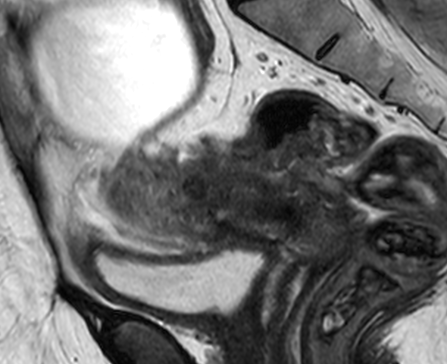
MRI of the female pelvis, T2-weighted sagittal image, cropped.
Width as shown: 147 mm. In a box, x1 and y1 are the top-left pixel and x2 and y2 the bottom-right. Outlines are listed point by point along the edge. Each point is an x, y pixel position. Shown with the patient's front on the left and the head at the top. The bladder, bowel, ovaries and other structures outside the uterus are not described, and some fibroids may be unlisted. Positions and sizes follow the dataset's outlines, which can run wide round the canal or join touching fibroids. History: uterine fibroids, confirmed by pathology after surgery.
The plane lies through the myometrium beside the endometrial canal. An intramural fibroid measures 9 x 8 mm. It is T2 hypointense to the myometrium.
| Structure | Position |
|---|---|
| whole uterus | box x1=106 y1=157 x2=353 y2=262 |
| fibroid | box x1=182 y1=175 x2=206 y2=197 |